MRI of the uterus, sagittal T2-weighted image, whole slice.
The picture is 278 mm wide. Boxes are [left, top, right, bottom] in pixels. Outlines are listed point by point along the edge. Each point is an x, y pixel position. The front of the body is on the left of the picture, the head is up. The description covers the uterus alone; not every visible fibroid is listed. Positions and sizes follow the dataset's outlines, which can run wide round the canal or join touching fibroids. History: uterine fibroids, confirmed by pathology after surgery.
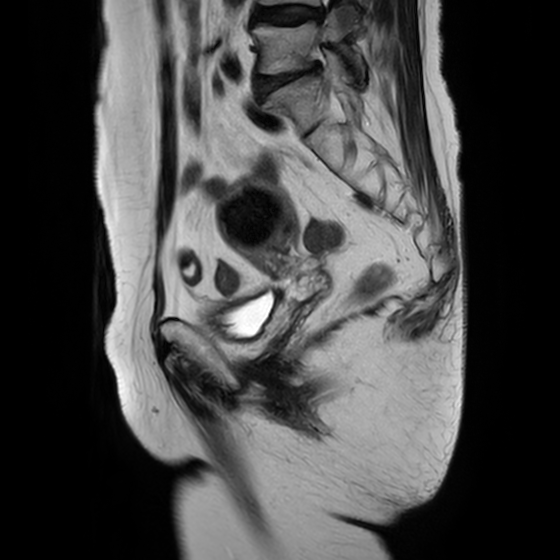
This image runs through the lateral part of the uterus, away from the endometrium. There is a 31 x 29 mm intramural myoma. It is T2 hypointense to the myometrium.
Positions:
- Uterus with any fibroids: box [216, 177, 298, 273]
- Myoma: box [222, 187, 281, 246]